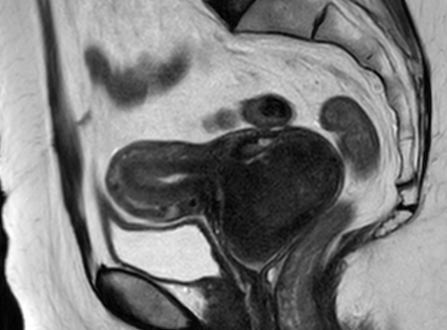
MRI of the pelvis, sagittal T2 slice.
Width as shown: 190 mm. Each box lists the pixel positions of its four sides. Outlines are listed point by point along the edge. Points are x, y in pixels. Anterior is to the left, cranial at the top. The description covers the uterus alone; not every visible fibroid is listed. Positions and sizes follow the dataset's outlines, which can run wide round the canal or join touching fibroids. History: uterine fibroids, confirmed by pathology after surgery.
Findings: The plane lies through the uterine canal. There is a 62 x 46 mm fibroid.
On this image:
- Uterus with any fibroids: box left=105, top=127, right=341, bottom=261
- Uterine canal (part 1): outline (137, 172) (190, 172) (208, 175) (215, 178) (222, 195) (222, 232) (220, 228) (221, 203) (217, 198) (218, 186) (208, 177) (186, 176) (162, 185) (149, 185) (136, 179) (135, 176)
- Uterine canal (part 2): box left=241, top=143, right=262, bottom=157
- Fibroid: box left=220, top=133, right=341, bottom=261
Impression: Uterine fibroid, 62 x 46 mm in this plane.